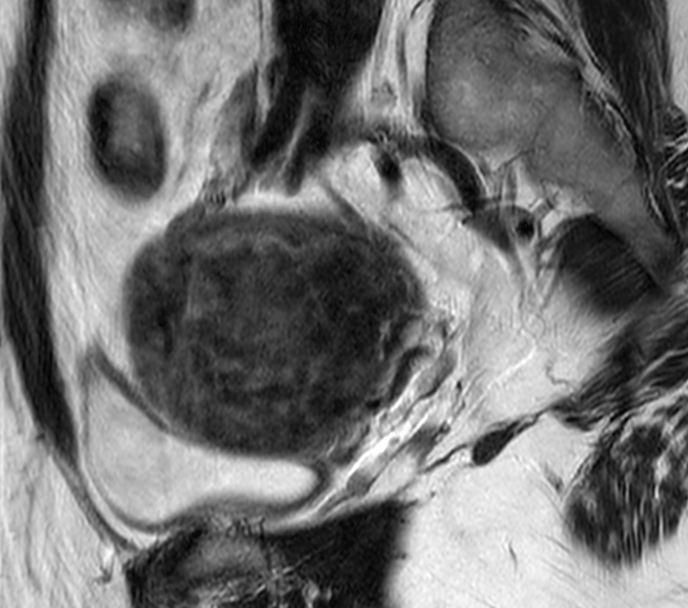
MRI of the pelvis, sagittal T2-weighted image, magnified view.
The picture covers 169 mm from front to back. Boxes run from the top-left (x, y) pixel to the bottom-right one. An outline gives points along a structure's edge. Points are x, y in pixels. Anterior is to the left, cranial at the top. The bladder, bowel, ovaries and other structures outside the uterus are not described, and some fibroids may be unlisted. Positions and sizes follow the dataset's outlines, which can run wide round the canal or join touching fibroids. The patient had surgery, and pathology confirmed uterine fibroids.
The slice passes through fibroid tissue at the edge of the uterus. A 7.5 x 6.3 cm fibroid is seen.
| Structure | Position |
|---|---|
| fibroid | outline 245,212 311,215 372,236 402,251 423,294 414,369 395,397 305,450 229,453 194,441 149,401 130,363 124,283 134,252 164,232 |